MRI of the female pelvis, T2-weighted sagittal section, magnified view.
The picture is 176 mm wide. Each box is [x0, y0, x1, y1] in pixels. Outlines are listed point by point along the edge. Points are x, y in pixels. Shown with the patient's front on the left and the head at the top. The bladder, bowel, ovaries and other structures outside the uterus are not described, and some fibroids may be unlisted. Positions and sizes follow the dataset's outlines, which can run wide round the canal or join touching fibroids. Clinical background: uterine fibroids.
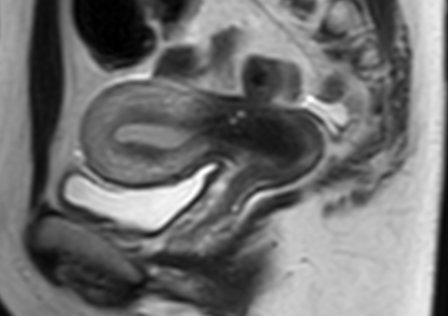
Level: through the body of the uterus and its endometrium. The endometrium is about 8 mm thick on this image. At least two nabothian cysts are seen, the largest 3 mm.
[{"name": "whole uterus", "at": "box [83, 83, 308, 185]"}, {"name": "endometrial canal", "at": "box [109, 121, 216, 153]"}, {"name": "nabothian cyst 1", "at": "box [238, 111, 243, 116]"}, {"name": "nabothian cyst 2", "at": "box [229, 119, 233, 122]"}]